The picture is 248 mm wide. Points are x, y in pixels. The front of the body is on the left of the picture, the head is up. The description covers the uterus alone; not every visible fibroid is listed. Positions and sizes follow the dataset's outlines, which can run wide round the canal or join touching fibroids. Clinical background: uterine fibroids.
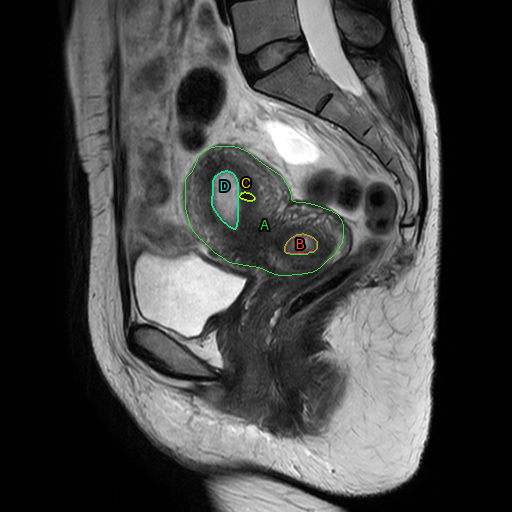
MRI of the uterus, sagittal T2 slice, with some structures outlined and lettered.
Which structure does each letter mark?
A: myometrium and cervical stroma
B: endocervical canal
C: myoma
D: endometrial canal
Level: through the endometrial and endocervical canals. A myoma in the posterior uterine body at (246, 196) measures 8 x 4 mm.